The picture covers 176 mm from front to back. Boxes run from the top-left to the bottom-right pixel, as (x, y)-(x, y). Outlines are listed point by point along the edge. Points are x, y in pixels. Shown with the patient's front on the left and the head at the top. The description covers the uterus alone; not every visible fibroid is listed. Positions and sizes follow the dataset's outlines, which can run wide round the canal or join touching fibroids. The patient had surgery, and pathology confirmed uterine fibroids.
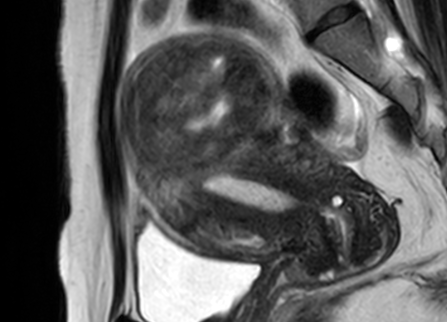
MRI of the pelvis, T2-weighted sagittal image.
Findings: Level: through the endometrial and endocervical canals. Anteverted uterus. In this plane the uterus measures 123 x 76 mm, myomas included. A myoma in the posterior body and fundus measures 62 x 51 mm. It is about isointense to the myometrium on T2. Endometrial thickness is about 9 mm here. A 5 mm nabothian cyst is seen.
On this image:
- Uterus: box (121, 33)-(381, 276)
- Endometrial canal: outline (221, 174) (271, 188) (305, 206) (286, 211) (270, 211) (202, 188) (202, 183)
- Endocervical canal: outline (326, 208) (345, 209) (352, 218) (353, 232) (350, 238) (350, 256) (348, 266) (342, 262) (335, 226) (320, 212)
- Myoma: box (126, 39)-(272, 174)
- Nabothian cyst: box (333, 195)-(340, 206)
Impression: Uterine myoma, 62 x 51 mm in this plane.